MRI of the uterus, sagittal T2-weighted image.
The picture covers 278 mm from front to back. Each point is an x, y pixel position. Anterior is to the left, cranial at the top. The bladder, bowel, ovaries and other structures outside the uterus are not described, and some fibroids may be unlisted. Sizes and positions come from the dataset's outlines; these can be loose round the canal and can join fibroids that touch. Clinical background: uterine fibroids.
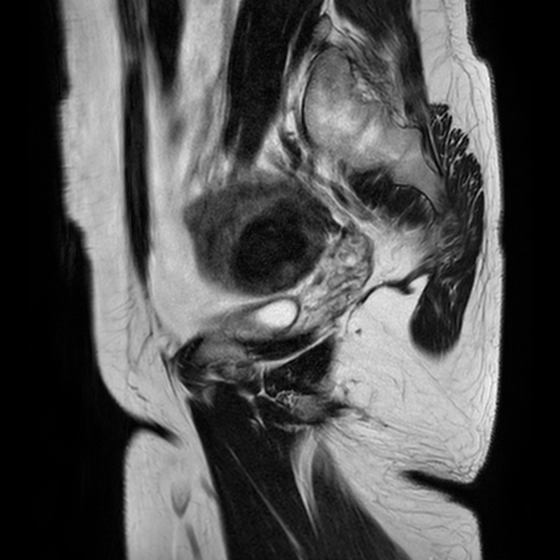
The slice passes through the lateral part of the uterus. A leiomyoma measures 49 x 33 mm. On T2 it is hypointense relative to the myometrium.